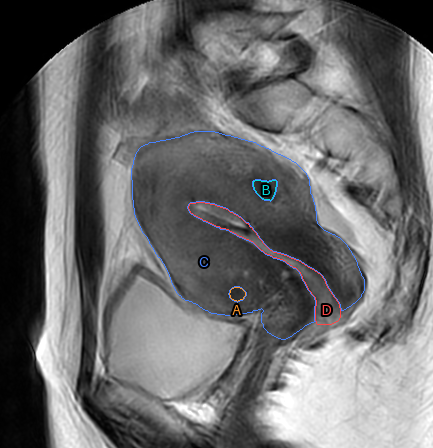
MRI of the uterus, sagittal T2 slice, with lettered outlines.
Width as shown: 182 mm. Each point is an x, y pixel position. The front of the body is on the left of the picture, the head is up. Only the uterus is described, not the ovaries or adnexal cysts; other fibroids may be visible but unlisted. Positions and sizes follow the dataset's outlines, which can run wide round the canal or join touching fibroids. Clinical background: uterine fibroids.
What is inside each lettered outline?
A: fibroid 2
B: fibroid 1
C: myometrium and cervical stroma
D: endometrial and endocervical canal
The slice passes through the endometrial and endocervical canals. The uterus is anteverted. At least two fibroids are seen. Fibroid 1 at (266, 190): 11 x 10 mm, in the posterior body, T2 hypointense to the myometrium. Fibroid 2 at (236, 293): 8 x 6 mm, intramural, low in the anterior body, near the isthmus. This slice cuts fibroid 1 off-center.